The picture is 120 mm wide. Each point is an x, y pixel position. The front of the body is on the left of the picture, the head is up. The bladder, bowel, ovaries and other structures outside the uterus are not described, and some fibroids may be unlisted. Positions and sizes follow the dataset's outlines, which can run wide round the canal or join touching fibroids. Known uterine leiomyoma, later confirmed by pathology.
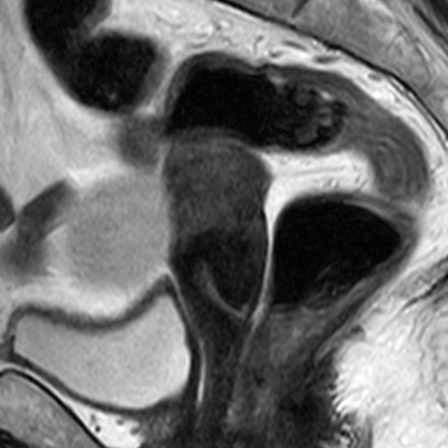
MRI of the female pelvis, sagittal T2 slice, close-up.
The slice passes through the endocervical canal, with the endometrium out of plane.
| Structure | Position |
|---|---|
| myometrium | (214, 192) |
| endocervical canal | (203, 279) |